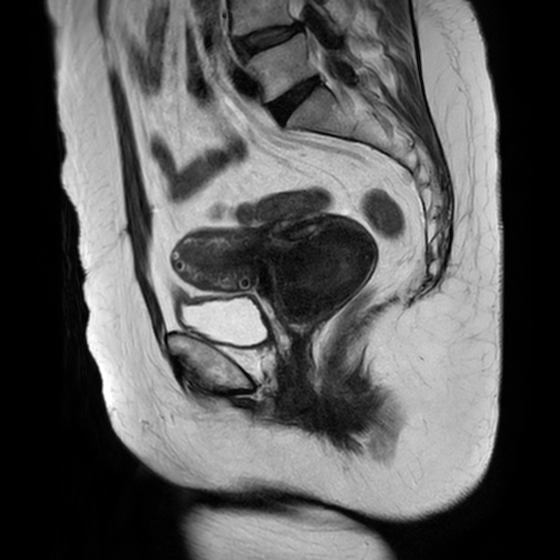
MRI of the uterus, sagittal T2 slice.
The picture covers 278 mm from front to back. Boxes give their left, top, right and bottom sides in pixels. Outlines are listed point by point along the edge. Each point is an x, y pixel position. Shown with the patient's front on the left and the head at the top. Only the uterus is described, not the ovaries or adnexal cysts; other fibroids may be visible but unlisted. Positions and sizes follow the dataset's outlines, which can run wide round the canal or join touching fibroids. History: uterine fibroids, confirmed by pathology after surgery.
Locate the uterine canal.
Box left=270, top=268, right=276, bottom=287.
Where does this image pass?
The plane lies through the uterine canal.
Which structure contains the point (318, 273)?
Myoma.
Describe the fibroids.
A 58 x 41 mm myoma is seen.